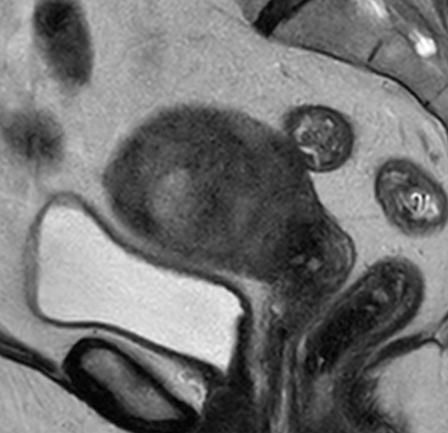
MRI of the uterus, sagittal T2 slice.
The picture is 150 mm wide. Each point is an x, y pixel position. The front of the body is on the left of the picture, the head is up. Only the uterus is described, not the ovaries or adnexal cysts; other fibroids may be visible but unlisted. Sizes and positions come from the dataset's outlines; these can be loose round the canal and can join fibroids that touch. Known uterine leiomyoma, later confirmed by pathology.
The plane lies through the myometrium beside the endometrial canal. There is a 50 x 45 mm fibroid. It is larger on neighboring slices. It is T2 isointense to the myometrium. At least two nabothian cysts are seen, the largest 5 mm.
Myometrium: (292, 223).
The fibroid is seen at (198, 186).
Nabothian cyst 1 is seen at (312, 263).
Nabothian cyst 2: (298, 259).